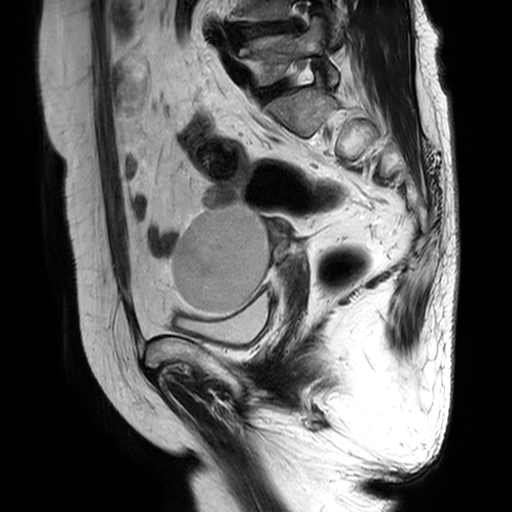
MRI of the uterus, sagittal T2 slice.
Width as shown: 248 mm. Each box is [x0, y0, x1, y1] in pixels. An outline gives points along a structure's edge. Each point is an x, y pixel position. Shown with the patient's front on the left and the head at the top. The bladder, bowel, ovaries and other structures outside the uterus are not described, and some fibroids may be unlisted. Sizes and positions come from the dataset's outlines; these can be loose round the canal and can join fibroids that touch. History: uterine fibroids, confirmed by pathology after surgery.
This image runs through the lateral part of the uterus, away from the endometrium.
On this image:
- Uterus: box [265, 218, 309, 312]